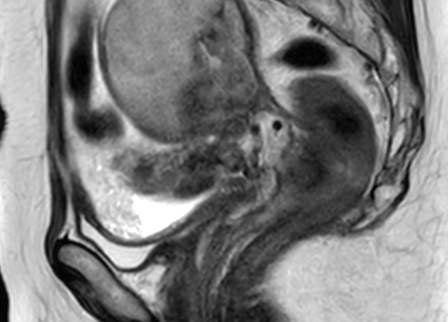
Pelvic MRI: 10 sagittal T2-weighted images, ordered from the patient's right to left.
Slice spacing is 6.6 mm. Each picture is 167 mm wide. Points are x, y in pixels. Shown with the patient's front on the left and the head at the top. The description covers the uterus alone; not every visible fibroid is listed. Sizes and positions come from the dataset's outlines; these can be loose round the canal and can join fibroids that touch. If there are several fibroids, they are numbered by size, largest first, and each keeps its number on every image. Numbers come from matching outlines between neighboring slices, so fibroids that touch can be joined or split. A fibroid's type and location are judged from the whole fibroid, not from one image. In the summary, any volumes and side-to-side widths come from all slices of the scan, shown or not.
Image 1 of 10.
The plane lies through the right lateral part of the uterus, away from the endometrium.
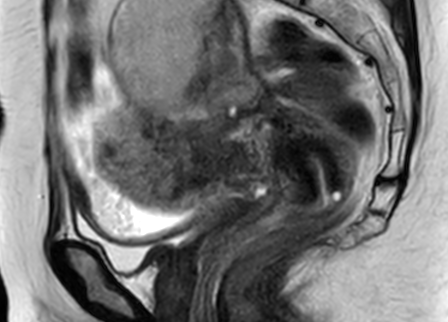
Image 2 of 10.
The slice passes through the endocervical canal, with the endometrium out of plane. A 5 mm nabothian cyst is seen.
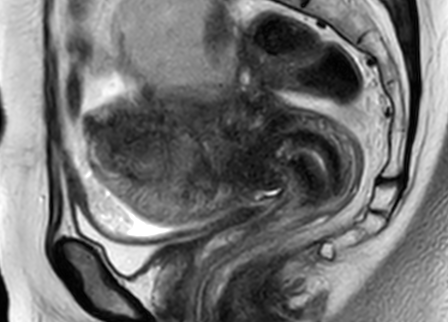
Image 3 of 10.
The plane lies through the endocervical canal, with the endometrium out of plane.
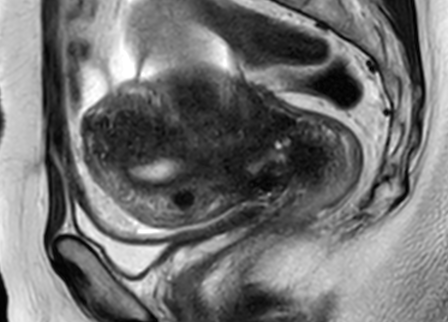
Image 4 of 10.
This image runs through the body of the uterus and its endometrium. This slice shows at least five myomas. Myoma 1 at (114, 135): 30 x 20 mm, in the posterior fundus, T2 hypointense to the myometrium. Myoma 2 at (195, 102): 16 x 15 mm, intramural, in the posterior body, T2 hypointense to the myometrium. Myoma 5 at (229, 119): 9 x 7 mm, intramural, low in the posterior body, near the isthmus. Myoma 9 at (185, 198): 9 x 7 mm, intramural, in the anterior body. Myoma 10 at (266, 179): 8 x 7 mm, low in the anterior body, near the isthmus. The endometrium is about 6 mm thick on this image. At least two nabothian cysts are seen, the largest 4 mm.
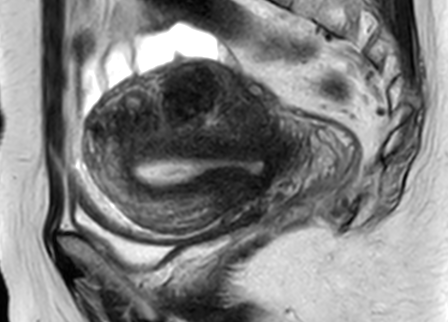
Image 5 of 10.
This image runs through the endometrial canal. This slice shows at least three myomas. Myoma 1 at (136, 114): 21 x 19 mm, at the posterior fundus. Myoma 2 at (189, 94): 25 x 19 mm, intramural, in the posterior body, T2 hypointense to the myometrium. Myoma 18 at (96, 130): 7 x 5 mm, intramural, in the posterior fundus.
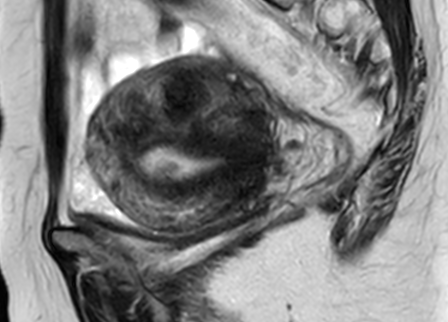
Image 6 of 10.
This image runs through the endometrial canal. One myoma is recorded on this image. Myoma 2 at (187, 96): 18 x 16 mm, intramural, in the posterior body, T2 hypointense to the myometrium. Endometrial thickness is about 8 mm here.
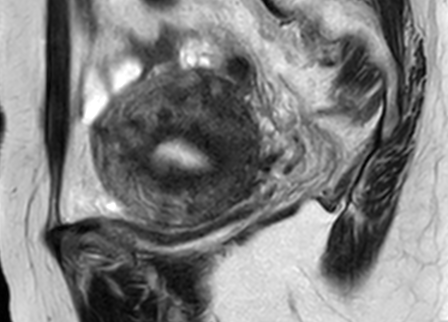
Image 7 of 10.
This image runs through the endometrial canal. At least eight myomas are seen. Myoma 2 at (174, 91): 8 x 7 mm, in the posterior body. Myoma 7 at (105, 133): 7 x 5 mm, intramural/subserosal, in the posterior fundus. Myoma 12 at (138, 121): 7 x 6 mm, intramural, at the posterior fundus. Myoma 13 at (165, 114): 7 x 6 mm, intramural, high in the posterior body, near the fundus. Myoma 17 at (127, 156): 6 x 6 mm, intramural, at the posterior fundus. Myoma 19 at (195, 208): 5 x 4 mm, intramural, in the anterior uterine body. Myoma 21 at (106, 163): 4 x 4 mm, intramural, in the fundus. Myoma 22 at (195, 125): 4 x 4 mm, intramural, in the posterior body.
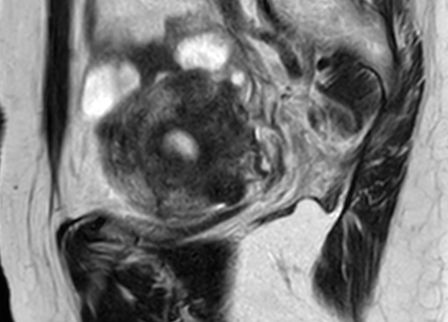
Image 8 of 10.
The plane lies through the endometrial canal. At least six myomas are seen. Myoma 3 at (228, 187): 15 x 12 mm, intramural, in the anterior body, T2 hypointense to the myometrium. Myoma 7 at (106, 131): 9 x 7 mm, intramural/subserosal, at the posterior fundus. Myoma 11 at (127, 139): 8 x 7 mm, intramural, at the posterior fundus. Myoma 14 at (165, 213): 6 x 6 mm, intramural/subserosal, in the anterior fundus. Myoma 16 at (235, 126): 6 x 5 mm, intramural, low in the posterior body, near the isthmus. Myoma 20 at (180, 107): 5 x 4 mm, intramural, in the posterior uterine body.
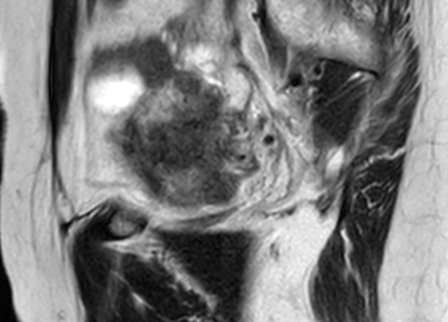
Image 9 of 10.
Level: through the left lateral part of the uterus, away from the endometrium. At least five myomas are seen. Myoma 3 at (222, 186): 16 x 10 mm, intramural, in the anterior body. Myoma 4 at (187, 84): 10 x 8 mm, intramural/subserosal, in the posterior uterine body. Myoma 6 at (211, 101): 8 x 8 mm, intramural, in the posterior body. Myoma 8 at (131, 127): 10 x 6 mm, intramural/subserosal, at the posterior fundus. Myoma 15 at (129, 149): 6 x 5 mm, intramural/subserosal, in the posterior fundus.
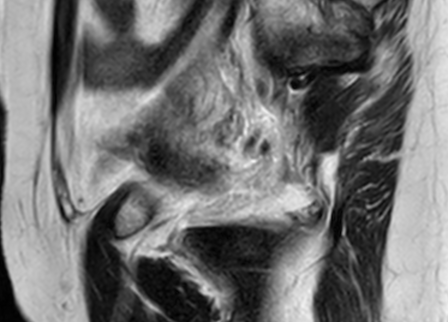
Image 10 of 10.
The plane lies through the left lateral part of the uterus, away from the endometrium.
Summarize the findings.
- The uterus lies anteverted.
- 22 myomas are numbered.
- Myoma 1, the largest (image 4): 30 x 20 mm, at the posterior fundus, T2 hypointense to the myometrium.
- Myoma 2 (image 5): 25 x 19 x 26 mm, intramural, in the posterior body, T2 hypointense to the myometrium.
- Myoma 3 (image 8): 15 x 12 mm, intramural, in the anterior uterine body, T2 hypointense to the myometrium.
- Total myoma volume is about 15 mL.
- Nabothian cysts are present, up to 5 mm.